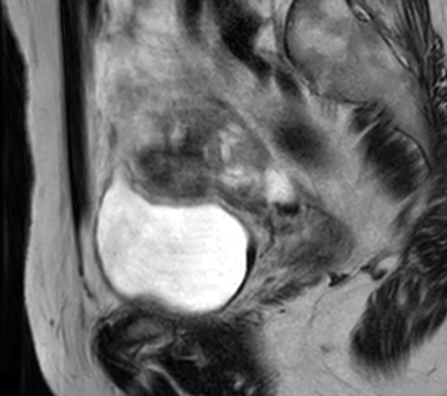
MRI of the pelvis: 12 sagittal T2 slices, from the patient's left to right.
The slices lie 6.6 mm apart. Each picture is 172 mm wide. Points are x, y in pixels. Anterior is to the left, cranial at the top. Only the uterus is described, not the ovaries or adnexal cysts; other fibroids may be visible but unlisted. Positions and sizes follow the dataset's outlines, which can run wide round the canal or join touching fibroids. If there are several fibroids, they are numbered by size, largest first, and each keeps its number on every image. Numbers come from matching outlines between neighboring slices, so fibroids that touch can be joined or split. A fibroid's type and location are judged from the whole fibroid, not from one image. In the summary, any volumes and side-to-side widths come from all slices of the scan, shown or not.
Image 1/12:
This image runs through the left lateral part of the uterus.
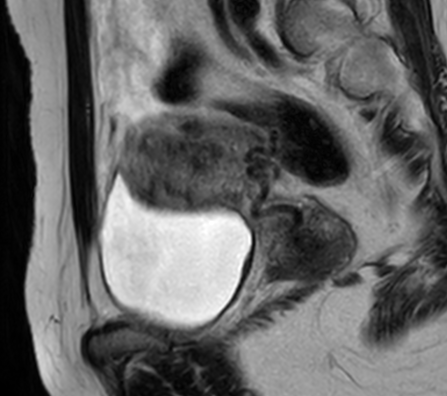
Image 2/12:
This image runs through the edge of the endometrial canal. One myoma is recorded on this image. Myoma 3 at (191, 128): 10 x 7 mm, intramural, high in the posterior body, near the fundus.
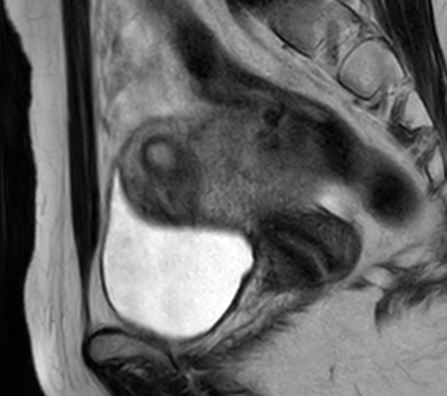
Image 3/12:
The plane lies along the endocervical canal and up the endometrial canal.
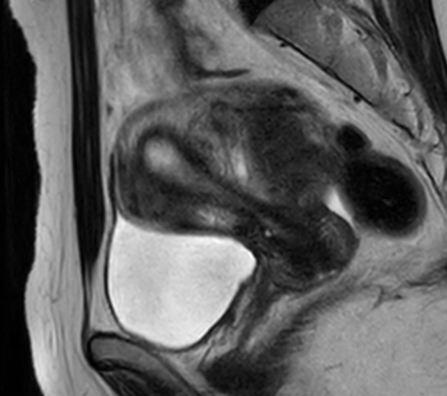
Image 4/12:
The slice passes through the endometrial canal. One myoma is recorded on this image. Myoma 1 at (285, 159): 45 x 32 mm, in the posterior body.
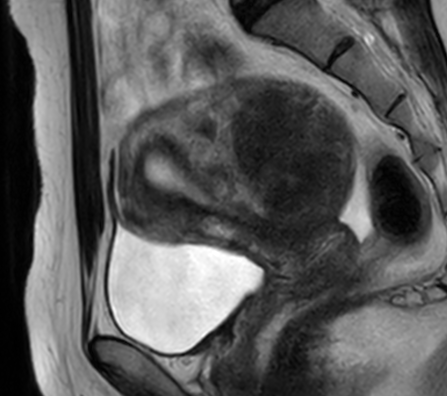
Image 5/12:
Level: through the endometrial canal. At least two myomas are seen. Myoma 1 at (293, 152): 50 x 42 mm, transmural (submucosal/subserosal), in the posterior body, T2 hypointense to the myometrium. Myoma 2 at (203, 124): 13 x 10 mm, intramural, in the posterior body just below the fundus.
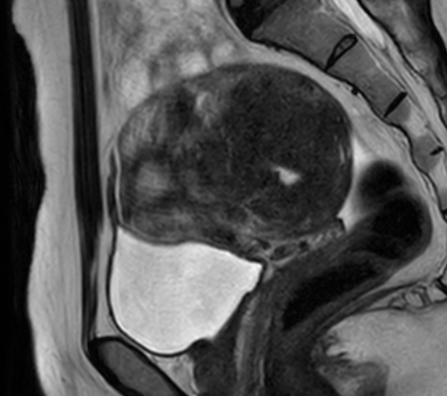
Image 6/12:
The slice passes through the body of the uterus and its endometrium. At least one myoma is seen. Myoma 1 at (257, 144): 68 x 53 mm, transmural (submucosal/subserosal), in the posterior body.
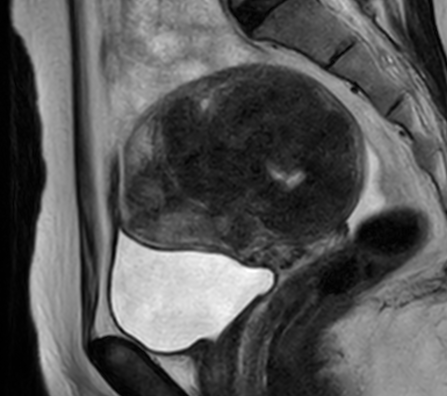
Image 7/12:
The plane lies through the right lateral part of the uterus. One myoma is recorded on this image. Myoma 1 at (280, 155): 81 x 59 mm, transmural (submucosal/subserosal), in the posterior body, T2 hypointense to the myometrium.
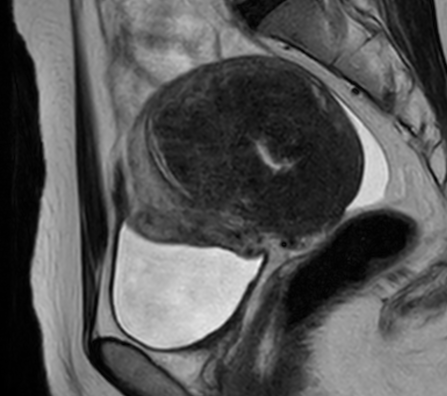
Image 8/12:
Level: through the right lateral part of the uterus. At least one myoma is seen. Myoma 1 at (266, 148): 85 x 59 mm, transmural (submucosal/subserosal), in the posterior body, T2 hypointense to the myometrium.
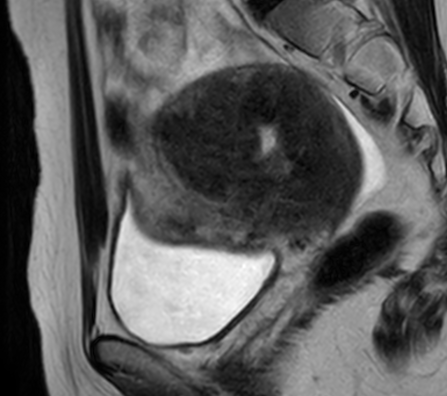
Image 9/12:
Level: through the right lateral part of the uterus, away from the endometrium. One myoma is recorded on this image. Myoma 1 at (244, 133): 75 x 58 mm, transmural (submucosal/subserosal), in the posterior body.
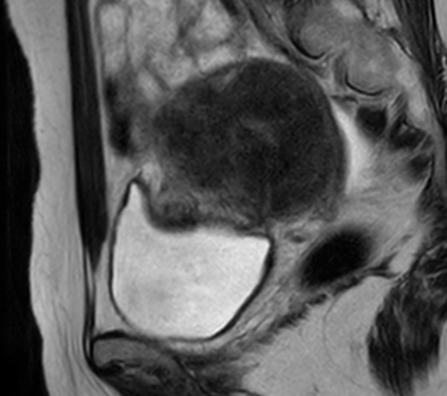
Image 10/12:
The slice passes through the right lateral part of the uterus. At least one myoma is seen. Myoma 1 at (263, 142): 71 x 54 mm, transmural (submucosal/subserosal), in the posterior body, T2 hypointense to the myometrium.
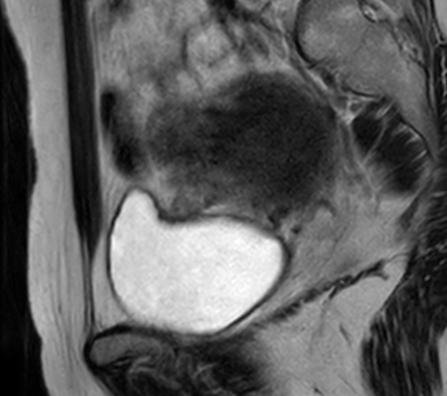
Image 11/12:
This image runs through the right lateral part of the uterus, away from the endometrium. One myoma is recorded on this image. Myoma 1 at (275, 139): 53 x 42 mm, transmural (submucosal/subserosal), in the posterior body, T2 hypointense to the myometrium.
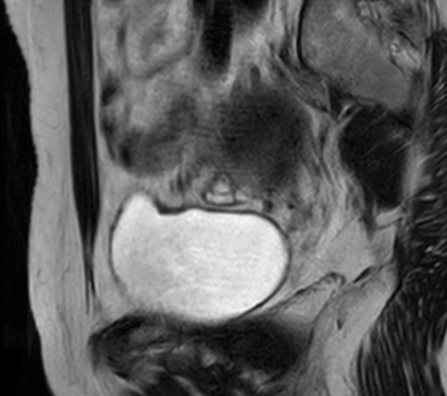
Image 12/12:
The plane lies through the right lateral part of the uterus, away from the endometrium. One myoma is recorded on this image. Myoma 1 at (261, 141): 31 x 27 mm, in the posterior body, T2 hypointense to the myometrium. Myoma 1 is larger on neighboring slices.
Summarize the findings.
- With any fibroids the uterus measures about 99 x 54 x 79 mm (two sagittal diameters x width) and 300 mL.
- Three myomas are numbered.
- Myoma 1, the largest (image 8): 85 x 59 x 59 mm, transmural (submucosal/subserosal), in the posterior body, T2 hypointense to the myometrium.
- Myoma 2 (image 5): 13 x 10 mm, intramural, in the posterior body just below the fundus.
- Myoma 3 (image 2): 10 x 7 mm, intramural, in the posterior body just below the fundus.
- The myomas together take up about 138 mL.
- The diagnosis of leiomyoma was confirmed by pathology.